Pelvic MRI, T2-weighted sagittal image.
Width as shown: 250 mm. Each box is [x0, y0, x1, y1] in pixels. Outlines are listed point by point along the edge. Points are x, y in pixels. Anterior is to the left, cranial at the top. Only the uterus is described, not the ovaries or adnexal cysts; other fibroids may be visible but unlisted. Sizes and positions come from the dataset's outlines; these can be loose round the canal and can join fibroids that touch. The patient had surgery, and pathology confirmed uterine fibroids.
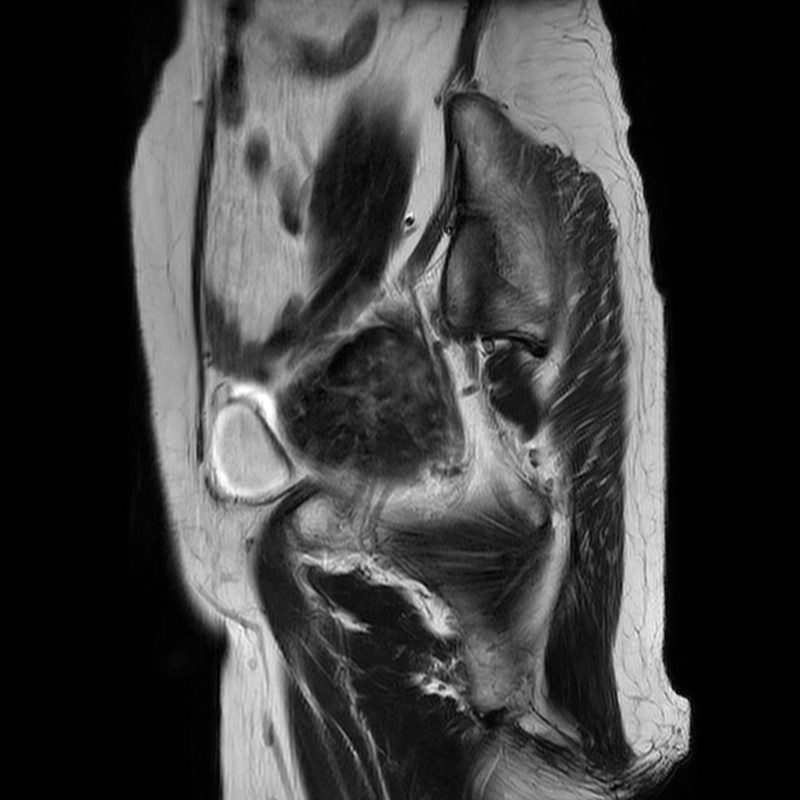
The slice passes through a fibroid, away from the endometrium. A 5.9 x 5.5 cm myoma is seen. It is heterogeneous on T2, with areas of lower and higher signal.
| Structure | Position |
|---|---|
| myoma | outline 396,324 432,338 453,365 460,386 456,450 422,476 339,482 316,469 287,435 282,380 328,339 |